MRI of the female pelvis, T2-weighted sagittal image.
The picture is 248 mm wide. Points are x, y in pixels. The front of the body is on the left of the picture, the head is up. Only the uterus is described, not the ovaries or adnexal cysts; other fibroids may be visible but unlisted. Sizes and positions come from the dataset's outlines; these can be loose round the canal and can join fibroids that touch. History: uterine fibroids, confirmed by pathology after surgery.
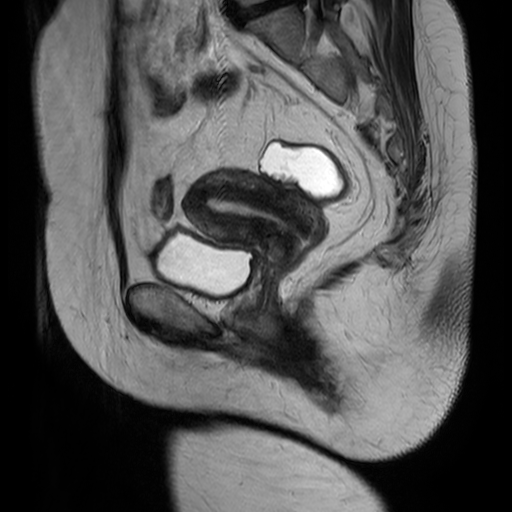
The slice passes along the endocervical canal and up the endometrial canal. The uterus is anteverted. Size of the uterus in this plane: 6.6 x 4.2 cm, fibroids included. There is a 1.3 x 1.1 cm fibroid in the fundus. On T2 it is hypointense relative to the myometrium.
[{"name": "myometrium", "at": "(250, 187)"}, {"name": "endometrium", "at": "(220, 205)"}, {"name": "fibroid", "at": "(194, 200)"}]